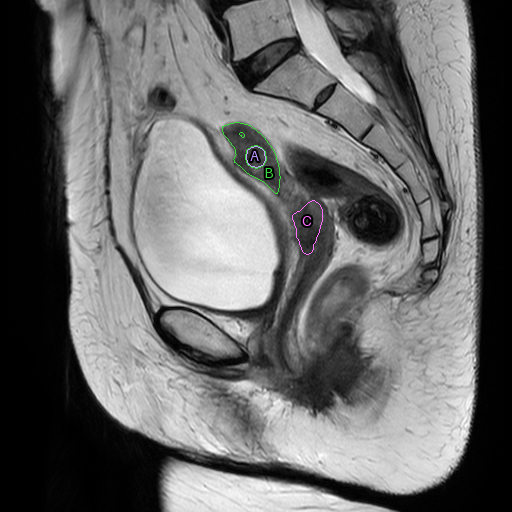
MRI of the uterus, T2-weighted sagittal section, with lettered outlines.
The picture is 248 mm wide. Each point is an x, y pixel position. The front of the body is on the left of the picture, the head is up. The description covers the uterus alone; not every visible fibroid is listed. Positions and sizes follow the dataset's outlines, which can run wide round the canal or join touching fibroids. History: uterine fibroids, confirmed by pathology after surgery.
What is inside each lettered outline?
A: myoma
B: myometrium
C: myometrium
The slice passes through the edge of the endometrial canal. There is an 11 x 10 mm intramural myoma at (255, 156). This slice cuts it off-center. It is about isointense to the myometrium on T2.